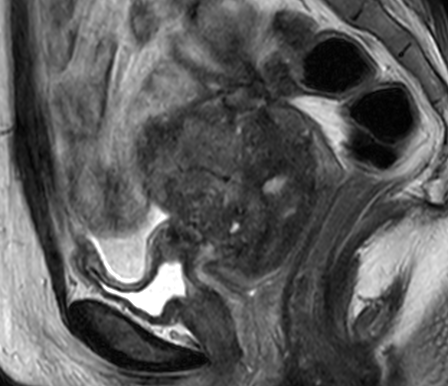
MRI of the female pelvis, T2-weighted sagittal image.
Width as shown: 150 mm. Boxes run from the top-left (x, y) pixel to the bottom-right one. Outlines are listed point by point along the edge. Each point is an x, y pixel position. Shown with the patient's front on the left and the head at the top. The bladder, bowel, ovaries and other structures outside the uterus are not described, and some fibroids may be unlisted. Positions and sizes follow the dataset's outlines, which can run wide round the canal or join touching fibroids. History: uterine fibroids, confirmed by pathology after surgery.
The slice passes through the isthmus, with most of the endometrium out of plane. There is a 10 x 8 mm myoma. It is about isointense to the myometrium on T2.
[{"name": "uterus", "at": "box (133, 91) to (333, 284)"}, {"name": "canal at the isthmus", "at": "box (264, 177) to (286, 192)"}, {"name": "myoma", "at": "box (184, 174) to (209, 201)"}]